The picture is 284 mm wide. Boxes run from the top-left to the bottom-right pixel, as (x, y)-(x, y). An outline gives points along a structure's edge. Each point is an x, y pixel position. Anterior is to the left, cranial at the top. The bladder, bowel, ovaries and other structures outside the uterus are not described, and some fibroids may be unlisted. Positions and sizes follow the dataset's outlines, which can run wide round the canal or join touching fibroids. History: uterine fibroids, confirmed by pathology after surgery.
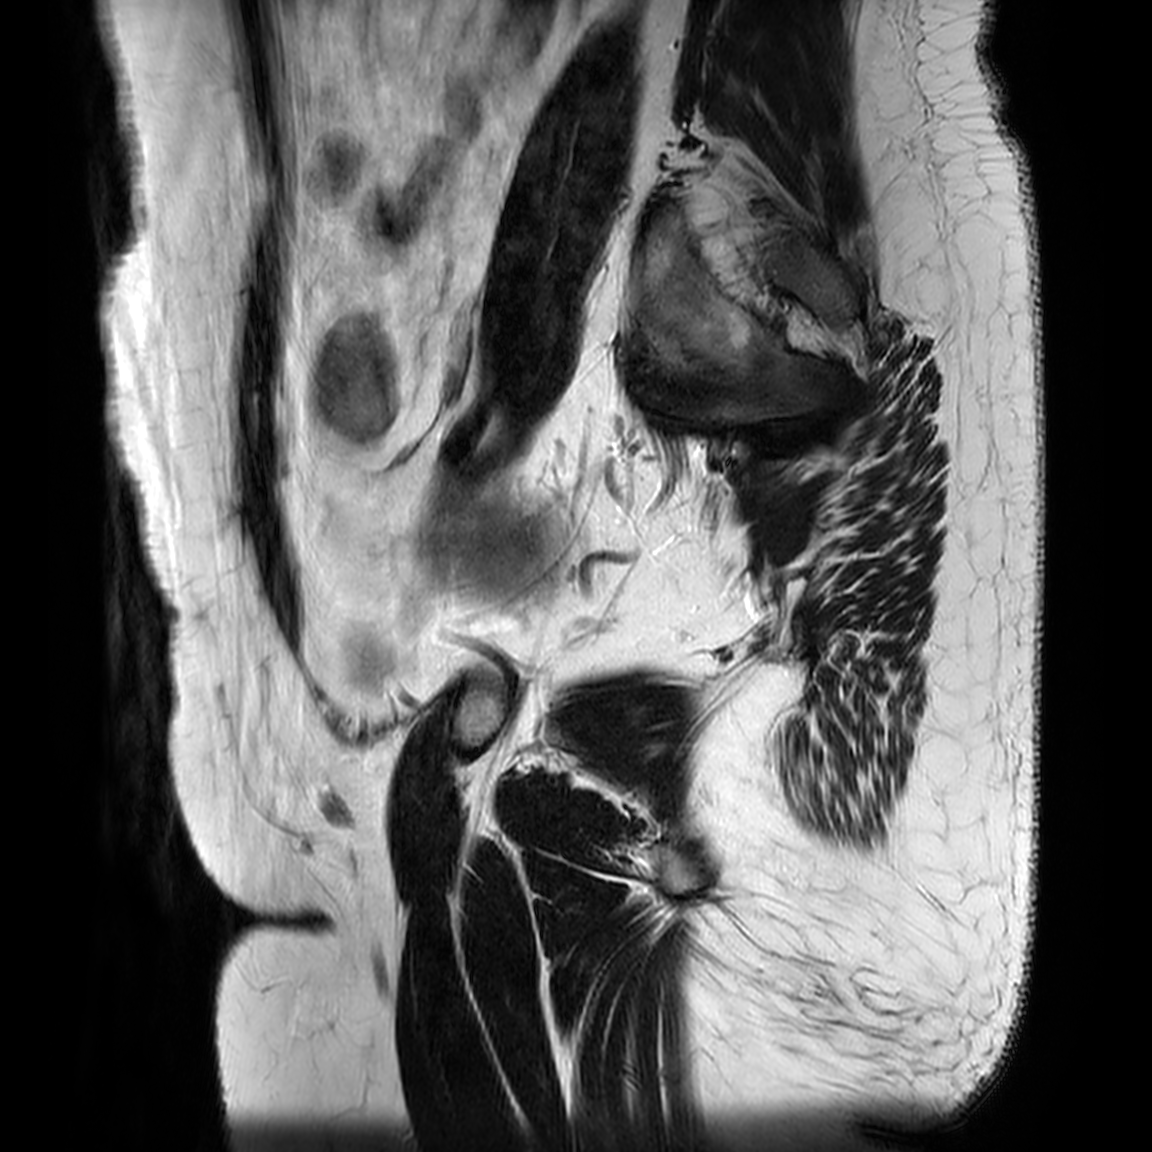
MRI of the uterus, T2-weighted sagittal image, whole slice.
Level: through a fibroid, away from the endometrium. There is a 42 x 31 mm leiomyoma. This slice cuts it off-center. It has heterogeneous T2 signal.
The leiomyoma occupies box (409, 478)-(574, 610).